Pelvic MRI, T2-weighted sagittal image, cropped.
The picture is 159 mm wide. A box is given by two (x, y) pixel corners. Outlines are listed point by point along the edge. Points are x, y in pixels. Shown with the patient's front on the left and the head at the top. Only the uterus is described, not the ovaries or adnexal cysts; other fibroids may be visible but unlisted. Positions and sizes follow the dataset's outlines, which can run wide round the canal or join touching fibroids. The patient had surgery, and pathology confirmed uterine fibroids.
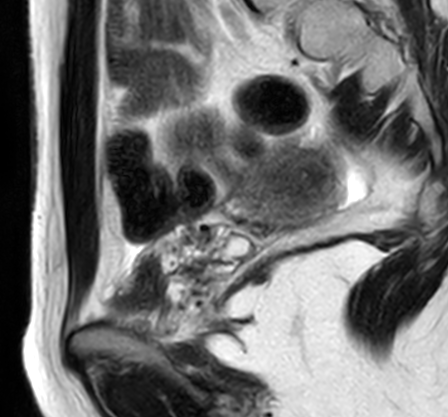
This image runs through the lateral part of the uterus.
The uterus occupies box (225, 136)-(347, 226).